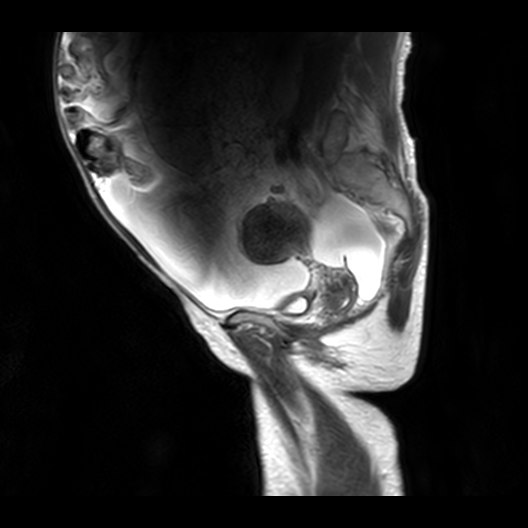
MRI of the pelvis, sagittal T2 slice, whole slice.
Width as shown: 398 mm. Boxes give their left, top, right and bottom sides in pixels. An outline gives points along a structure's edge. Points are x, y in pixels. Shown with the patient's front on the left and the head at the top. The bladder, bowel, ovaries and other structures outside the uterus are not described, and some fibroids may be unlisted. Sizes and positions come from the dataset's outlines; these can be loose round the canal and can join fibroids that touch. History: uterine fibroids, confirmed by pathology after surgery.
This image runs through the lateral part of the uterus. A 48 x 41 mm intramural/subserosal leiomyoma is seen. It is hypointense to the myometrium on T2.
[{"name": "whole uterus", "at": "outline (263, 202) (294, 204) (309, 221) (305, 240) (286, 261) (279, 264) (258, 263) (246, 255) (242, 246) (241, 222) (252, 208)"}, {"name": "leiomyoma", "at": "outline (259, 204) (268, 205) (287, 221) (296, 219) (300, 223) (299, 235) (287, 241) (279, 252) (269, 259) (247, 256) (241, 242) (241, 222) (249, 211)"}]